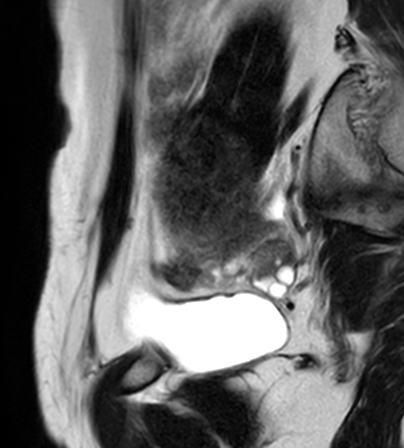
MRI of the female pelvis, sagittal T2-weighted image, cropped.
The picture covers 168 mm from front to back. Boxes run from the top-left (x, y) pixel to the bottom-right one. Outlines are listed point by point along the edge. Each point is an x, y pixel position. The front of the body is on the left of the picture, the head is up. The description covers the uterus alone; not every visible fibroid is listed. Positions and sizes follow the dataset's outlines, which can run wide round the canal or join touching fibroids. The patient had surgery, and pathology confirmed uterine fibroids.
This image runs through the lateral part of the uterus, away from the endometrium. There is a 4.6 x 4.0 cm leiomyoma. It is larger on neighboring slices. It is T2 hypointense to the myometrium.